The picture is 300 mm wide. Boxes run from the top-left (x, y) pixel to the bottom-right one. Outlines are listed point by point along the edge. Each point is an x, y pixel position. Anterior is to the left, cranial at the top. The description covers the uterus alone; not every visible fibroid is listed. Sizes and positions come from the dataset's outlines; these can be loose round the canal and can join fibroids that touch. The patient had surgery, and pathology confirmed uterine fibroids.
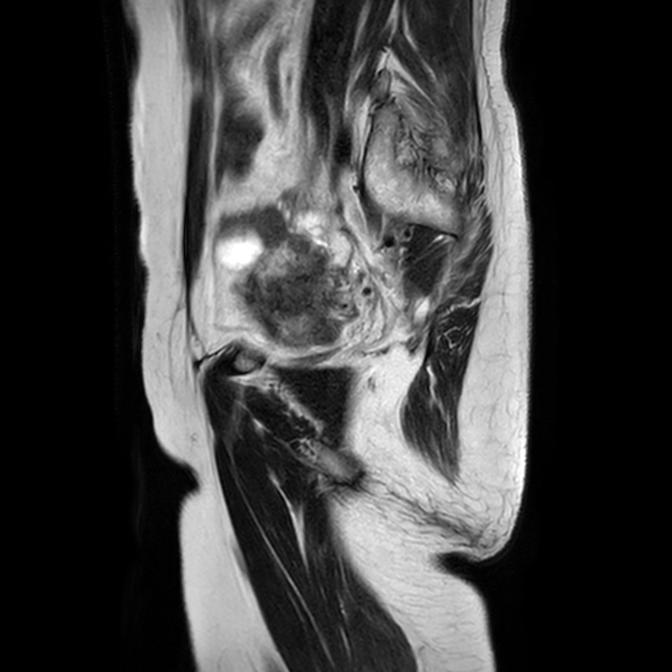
Pelvic MRI, T2-weighted sagittal image, full field of view.
This image runs through the lateral part of the uterus. This slice shows at least five fibroids. Fibroid 1: 1.6 x 1.0 cm, intramural/subserosal. Fibroid 2: 1.0 x 0.8 cm, intramural/subserosal. Fibroid 3: 8 x 8 mm, intramural. Fibroid 4: 10 x 6 mm, intramural/subserosal. Fibroid 5: 6 x 5 mm, intramural/subserosal.
Positions:
- Uterus with any fibroids: outline 293,237 325,248 348,289 352,313 341,321 342,330 330,340 306,345 282,342 261,324 245,301 245,281 255,264 276,245
- Fibroid 1: outline 327,320 342,322 342,330 335,338 330,340 314,341 319,325
- Fibroid 2: box (288, 237) to (309, 253)
- Fibroid 3: box (311, 250) to (327, 266)
- Fibroid 4: box (245, 270) to (258, 290)
- Fibroid 5: box (245, 293) to (256, 306)